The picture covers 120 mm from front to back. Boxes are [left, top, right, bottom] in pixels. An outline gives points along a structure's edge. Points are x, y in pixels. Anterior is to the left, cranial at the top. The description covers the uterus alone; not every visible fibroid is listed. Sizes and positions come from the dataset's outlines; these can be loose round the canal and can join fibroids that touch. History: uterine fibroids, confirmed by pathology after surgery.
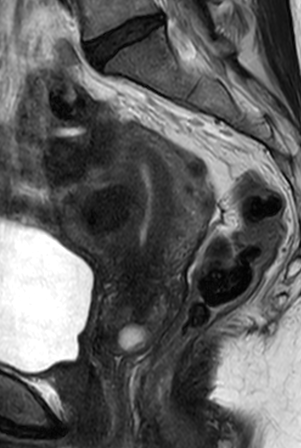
Pelvic MRI, sagittal T2-weighted image.
Findings: This image runs through the body of the uterus and its endometrium. Four myomas are recorded on this image. Myoma 1: 3.8 x 2.3 cm, in the anterior fundus, T2 hypointense to the myometrium. Myoma 2: 2.2 x 1.8 cm, intramural, in the anterior body, T2 hypointense to the myometrium. Myoma 3: 1.1 x 0.9 cm, T2 hypointense to the myometrium. Myoma 4: 8 x 7 mm, intramural/subserosal, in the posterior fundus. Endometrial thickness is about 3 mm here. There is a nabothian cyst of 1.4 cm.
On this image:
- Uterus: outline 101,117 121,127 142,125 202,159 201,177 211,195 207,219 184,267 178,305 153,341 129,355 112,352 99,337 102,262 72,240 44,173 50,139 72,144 90,134
- Endometrial canal: outline 142,163 147,166 149,169 150,217 147,223 146,239 141,243 141,226 147,203 147,185 140,169
- Myoma 1: outline 101,117 111,118 121,129 119,145 111,162 91,163 74,181 61,186 49,186 44,173 46,142 50,139 59,139 85,149 91,141 96,121
- Myoma 2: outline 107,187 128,192 128,217 117,229 94,232 85,226 85,207 91,194
- Myoma 3: box [207, 235, 230, 258]
- Myoma 4: box [187, 158, 206, 174]
- Nabothian cyst: outline 130,324 146,330 151,335 151,341 135,349 122,347 118,340 119,331
Impression: Uterine myomas; the largest on this image measures 3.8 x 2.3 cm.